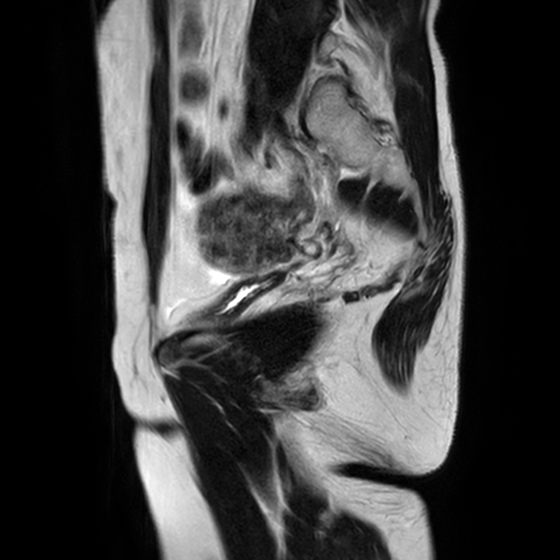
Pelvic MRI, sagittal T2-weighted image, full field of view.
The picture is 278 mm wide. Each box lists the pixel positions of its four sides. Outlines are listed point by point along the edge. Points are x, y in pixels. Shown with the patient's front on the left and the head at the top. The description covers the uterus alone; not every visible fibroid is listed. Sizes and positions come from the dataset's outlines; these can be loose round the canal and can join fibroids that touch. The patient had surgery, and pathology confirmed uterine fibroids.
This image runs through the lateral part of the uterus, away from the endometrium.
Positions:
- Uterus: box left=197, top=195, right=301, bottom=271